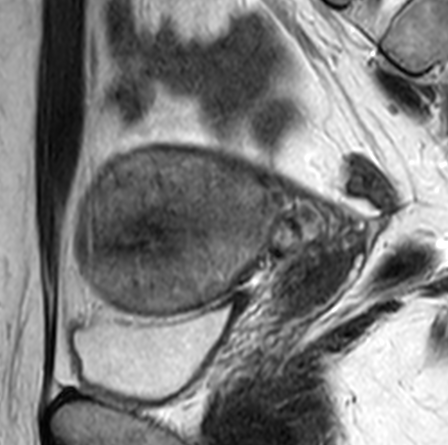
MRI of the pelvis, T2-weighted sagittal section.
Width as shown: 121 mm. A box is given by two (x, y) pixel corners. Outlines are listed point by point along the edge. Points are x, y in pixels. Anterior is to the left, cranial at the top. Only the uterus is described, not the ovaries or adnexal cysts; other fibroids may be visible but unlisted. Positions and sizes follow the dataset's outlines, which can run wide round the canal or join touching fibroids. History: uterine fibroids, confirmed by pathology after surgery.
This image runs through the edge of the endometrial canal.
The whole uterus (part 1) is seen at outline (146, 148) (220, 155) (274, 184) (281, 198) (279, 231) (267, 247) (216, 293) (177, 310) (115, 306) (74, 261) (72, 216) (85, 189).
The whole uterus (part 2) occupies outline (342, 243) (355, 247) (355, 258) (351, 270) (335, 286) (306, 302) (284, 297) (281, 283) (292, 265) (319, 249).
Endometrial canal: outline (132, 238) (135, 238) (124, 243) (121, 241).